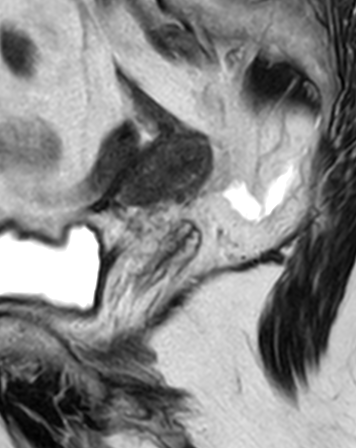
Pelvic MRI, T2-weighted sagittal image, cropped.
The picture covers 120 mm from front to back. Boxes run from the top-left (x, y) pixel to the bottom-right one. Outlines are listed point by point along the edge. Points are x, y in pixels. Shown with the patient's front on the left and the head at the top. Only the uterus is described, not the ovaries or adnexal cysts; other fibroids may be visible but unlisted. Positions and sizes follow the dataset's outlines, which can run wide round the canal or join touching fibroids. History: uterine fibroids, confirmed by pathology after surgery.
Level: through the lateral part of the uterus.
The uterus with any fibroids is seen at outline 183,130 203,134 209,147 209,170 201,183 147,203 114,203 93,209 139,150 162,134.